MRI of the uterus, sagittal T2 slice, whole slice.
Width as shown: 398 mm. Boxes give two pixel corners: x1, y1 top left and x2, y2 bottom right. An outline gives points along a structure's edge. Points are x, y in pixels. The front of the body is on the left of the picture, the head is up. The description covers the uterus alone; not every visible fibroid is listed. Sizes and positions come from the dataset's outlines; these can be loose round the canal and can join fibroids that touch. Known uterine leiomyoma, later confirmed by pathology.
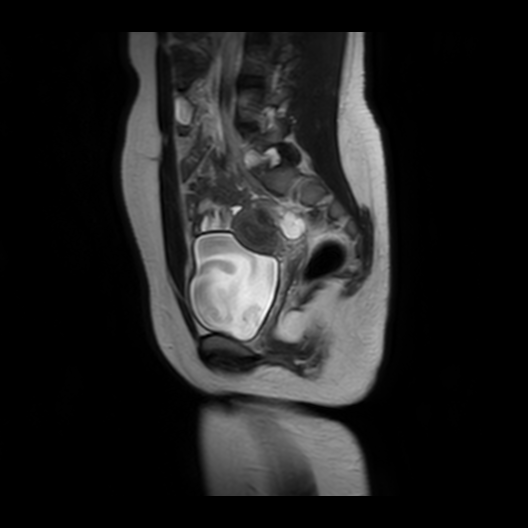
Findings: This image runs through the edge of the endometrial canal. There is a 1.1 x 0.8 cm intramural fibroid in the posterior uterine body. On T2 it is hypointense relative to the myometrium.
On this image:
- Uterus with any fibroids: box x1=231 y1=201 x2=278 y2=253
- Endometrium: outline 247,226 249,226 249,229 254,235 252,235 246,230 245,228
- Fibroid: box x1=257 y1=210 x2=267 y2=223
Impression: Intramural uterine fibroid, 1.1 x 0.8 cm in this plane.